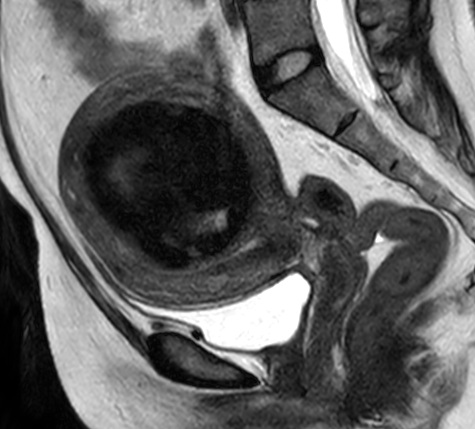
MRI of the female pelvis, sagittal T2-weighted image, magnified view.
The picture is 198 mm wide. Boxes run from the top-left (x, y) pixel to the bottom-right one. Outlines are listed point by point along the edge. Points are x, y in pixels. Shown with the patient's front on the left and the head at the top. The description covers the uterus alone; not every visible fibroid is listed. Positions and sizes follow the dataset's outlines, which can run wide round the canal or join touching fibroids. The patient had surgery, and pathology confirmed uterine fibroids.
The plane lies through the body of the uterus and its endometrium. There is a 76 x 68 mm myoma in the posterior body. On T2 it is hypointense relative to the myometrium.
Whole uterus: outline 152,68 194,72 220,84 261,123 283,191 298,212 301,249 288,266 176,305 129,291 82,239 57,188 56,155 65,131 97,86 128,71.
The endometrium is seen at outline 255,239 258,239 260,241 258,246 242,251 233,257 199,271 192,273 166,273 154,271 151,269 168,272 197,271 204,267 208,267 213,263 234,254 235,252 247,243.
The myoma occupies outline 171,101 221,116 232,127 250,159 253,188 247,220 231,244 218,255 174,269 136,254 108,231 91,205 81,164 103,118 136,104.